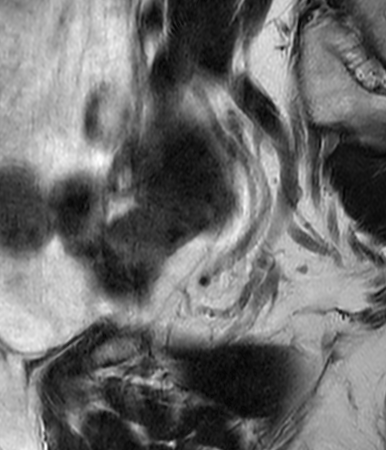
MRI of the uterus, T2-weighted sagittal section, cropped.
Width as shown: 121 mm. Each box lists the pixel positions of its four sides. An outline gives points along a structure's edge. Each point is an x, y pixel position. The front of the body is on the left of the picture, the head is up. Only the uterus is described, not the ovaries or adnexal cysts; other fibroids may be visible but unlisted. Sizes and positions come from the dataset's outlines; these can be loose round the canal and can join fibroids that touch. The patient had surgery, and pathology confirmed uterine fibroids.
This image runs through the lateral part of the uterus, away from the endometrium. There is a 26 x 24 mm myoma at (181, 167). It is larger on neighboring slices. It is T2 hypointense to the myometrium.